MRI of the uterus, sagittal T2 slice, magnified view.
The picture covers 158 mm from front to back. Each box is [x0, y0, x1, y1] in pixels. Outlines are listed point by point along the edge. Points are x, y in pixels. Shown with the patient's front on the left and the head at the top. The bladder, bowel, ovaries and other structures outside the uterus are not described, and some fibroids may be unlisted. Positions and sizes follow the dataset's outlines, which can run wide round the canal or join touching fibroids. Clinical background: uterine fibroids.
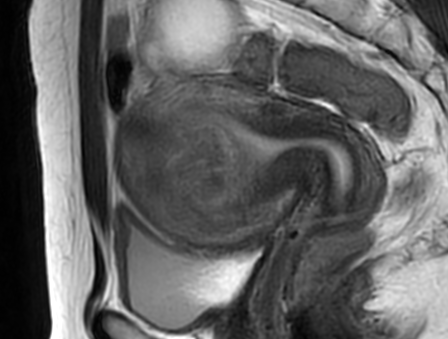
Level: through the endometrial and endocervical canals. The uterus lies anteverted. In this plane the uterus measures 94 x 60 mm, fibroids included. At least three fibroids are seen. Fibroid 1 at (209, 166): 32 x 29 mm, T2 isointense to the myometrium. Fibroid 2 at (132, 123): 15 x 6 mm, in the posterior fundus, T2 hypointense to the myometrium. Fibroid 3 at (272, 108): 10 x 5 mm, intramural, low in the posterior body, near the isthmus.